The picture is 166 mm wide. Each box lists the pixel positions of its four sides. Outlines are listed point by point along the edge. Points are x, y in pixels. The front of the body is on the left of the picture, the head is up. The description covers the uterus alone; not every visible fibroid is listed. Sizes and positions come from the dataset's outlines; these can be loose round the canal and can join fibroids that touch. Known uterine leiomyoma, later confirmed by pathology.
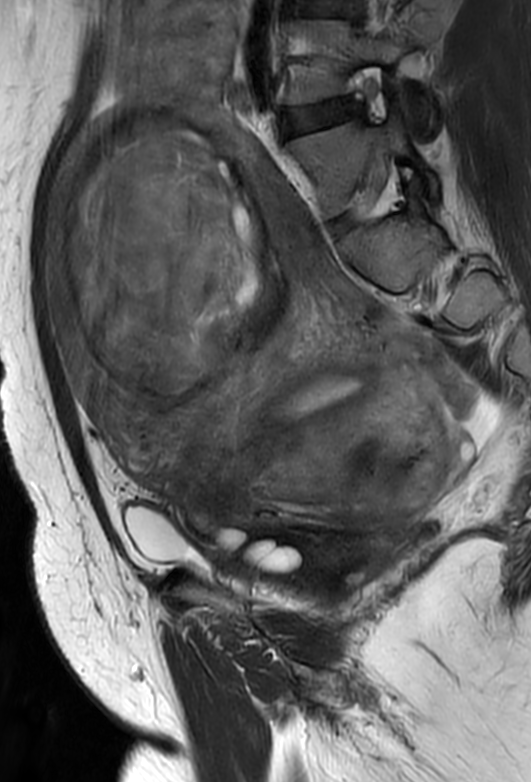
MRI of the pelvis, T2-weighted sagittal section, magnified view.
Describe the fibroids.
Two myomas are recorded on this image. Myoma 1 at (173, 273): 91 x 67 mm, intramural. Myoma 2 at (379, 464): 26 x 18 mm, in the posterior uterine body, T2 hypointense to the myometrium. Myoma 1 lies 20 mm from the endometrium.
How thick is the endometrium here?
The endometrium is about 6 mm thick on this image.
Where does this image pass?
The plane lies through the endometrial canal.
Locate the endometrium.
Outline (340, 377) (352, 378) (363, 385) (296, 416) (282, 412) (287, 402) (313, 383).